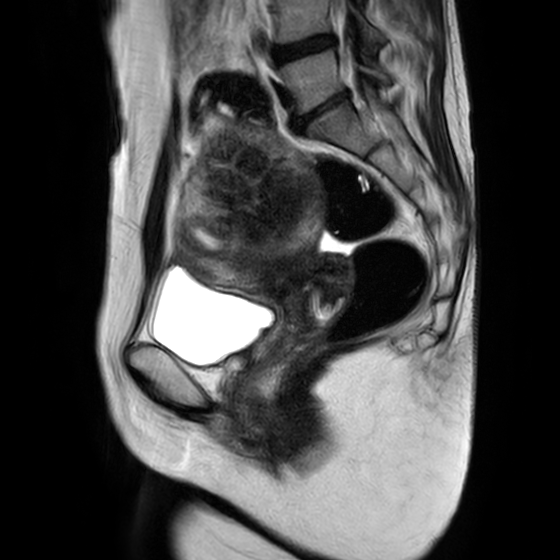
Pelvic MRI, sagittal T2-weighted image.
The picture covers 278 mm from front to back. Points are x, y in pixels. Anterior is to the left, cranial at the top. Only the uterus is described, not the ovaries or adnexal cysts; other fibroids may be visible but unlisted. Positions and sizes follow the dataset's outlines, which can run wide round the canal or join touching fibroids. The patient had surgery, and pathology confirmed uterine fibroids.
The plane lies along the endocervical canal and up the endometrial canal. The uterus is 110 x 78 mm on this image, fibroids included. Four fibroids are recorded on this image. Fibroid 1 at (283, 196): 45 x 31 mm, in the posterior uterine body, T2 hypointense to the myometrium. Fibroid 2 at (222, 186): 25 x 18 mm, intramural, high in the posterior body, near the fundus, T2 hypointense to the myometrium. Fibroid 3 at (222, 143): 18 x 16 mm, intramural/subserosal. Fibroid 4 at (250, 228): 22 x 13 mm, intramural, in the posterior body, T2 hypointense to the myometrium.